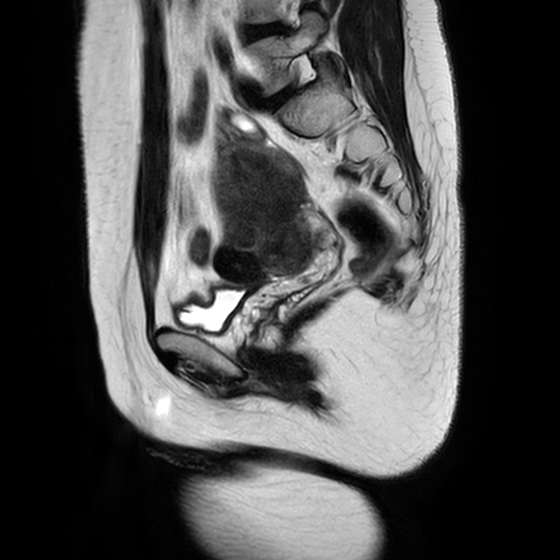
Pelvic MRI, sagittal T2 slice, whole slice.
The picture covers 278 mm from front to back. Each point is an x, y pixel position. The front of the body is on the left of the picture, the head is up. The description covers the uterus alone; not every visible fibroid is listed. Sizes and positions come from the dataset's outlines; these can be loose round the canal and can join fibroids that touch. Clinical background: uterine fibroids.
Level: through the myometrium, at the margin of the endometrial canal. Three myomas are recorded on this image. Myoma 1: 23 x 21 mm, intramural, in the anterior isthmus, T2 isointense to the myometrium. Myoma 2: 25 x 18 mm, low in the anterior body, near the isthmus, T2 hypointense to the myometrium. Myoma 3: 15 x 13 mm, intramural, in the anterior body, T2 isointense to the myometrium.
The myometrium lies at (269, 193).
The endometrial canal is seen at (242, 164).
Myoma 1 is seen at (286, 250).
Myoma 2 is seen at (234, 266).
Myoma 3 is seen at (244, 236).